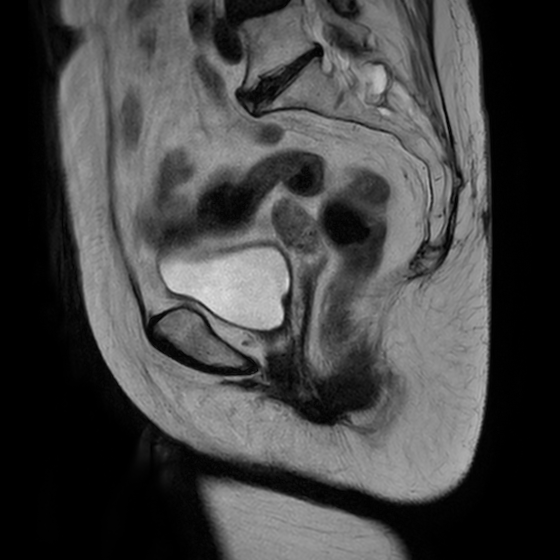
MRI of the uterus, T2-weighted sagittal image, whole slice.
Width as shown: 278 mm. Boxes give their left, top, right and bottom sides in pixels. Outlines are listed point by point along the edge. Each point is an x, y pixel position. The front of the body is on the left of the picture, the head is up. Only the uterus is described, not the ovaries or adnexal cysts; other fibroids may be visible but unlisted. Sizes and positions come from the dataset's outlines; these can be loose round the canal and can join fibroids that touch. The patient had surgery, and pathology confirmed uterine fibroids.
This image runs through the lateral part of the uterus.
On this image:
- Whole uterus: outline (282, 196) (304, 206) (316, 220) (323, 245) (315, 255) (298, 255) (276, 237) (270, 224) (271, 208)